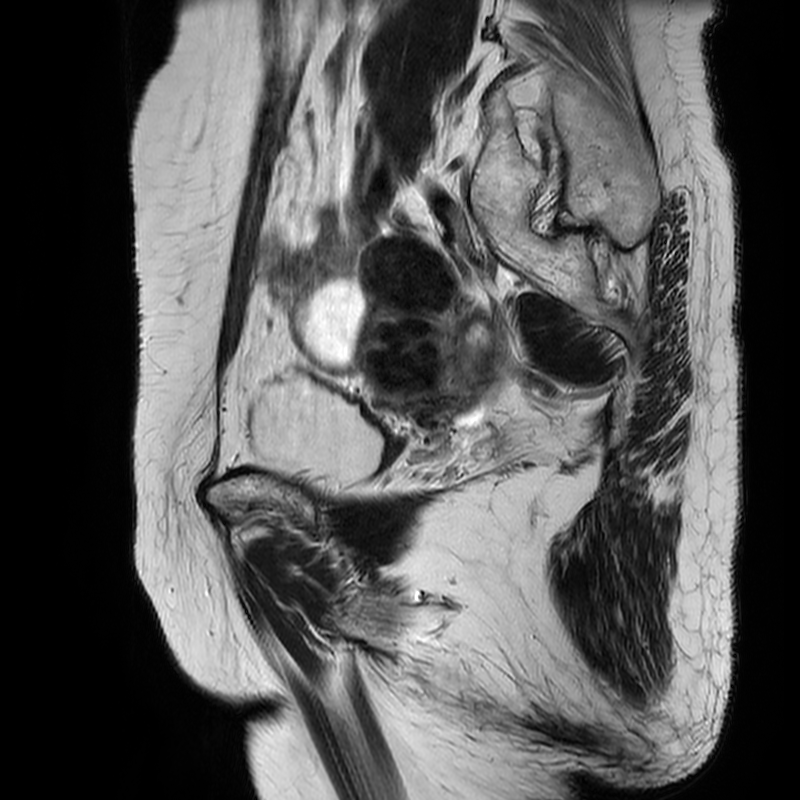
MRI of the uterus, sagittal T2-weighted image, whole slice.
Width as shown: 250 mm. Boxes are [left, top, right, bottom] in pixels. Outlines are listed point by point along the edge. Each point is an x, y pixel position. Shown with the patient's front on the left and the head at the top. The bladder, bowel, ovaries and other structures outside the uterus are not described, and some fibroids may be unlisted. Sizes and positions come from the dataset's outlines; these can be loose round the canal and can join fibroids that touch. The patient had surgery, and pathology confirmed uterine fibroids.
Level: through the lateral part of the uterus, away from the endometrium. Two fibroids are recorded on this image. Fibroid 1: 32 x 25 mm. Fibroid 2: 27 x 26 mm. Both are T2 hypointense to the myometrium.
The uterus with any fibroids lies at outline 388,235 413,235 432,246 500,331 499,372 483,402 438,429 374,408 353,361 366,310 359,258.
Fibroid 1: outline 388,235 424,240 453,268 455,293 441,313 369,303 359,281 359,258 370,243.
Fibroid 2 lies at outline 409,318 428,322 439,332 427,342 440,352 445,365 436,387 404,396 378,386 365,368 365,352 385,346 371,337 380,322.